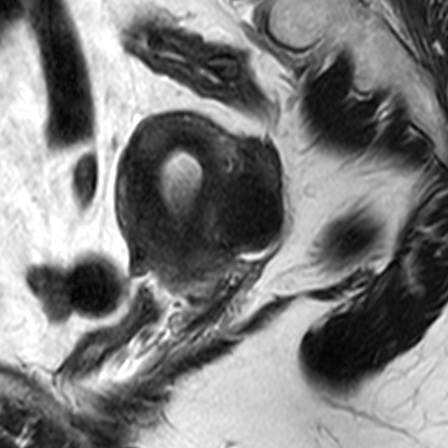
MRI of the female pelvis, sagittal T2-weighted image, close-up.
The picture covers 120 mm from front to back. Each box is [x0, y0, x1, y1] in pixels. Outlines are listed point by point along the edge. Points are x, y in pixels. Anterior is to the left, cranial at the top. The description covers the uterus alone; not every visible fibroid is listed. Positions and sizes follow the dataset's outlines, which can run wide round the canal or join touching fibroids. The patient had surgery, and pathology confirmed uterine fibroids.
The plane lies through the body of the uterus and its endometrium. There is a 2.1 x 1.9 cm intramural/subserosal fibroid low in the posterior body, near the isthmus. It lies mostly within the myometrium and has a subserosal part. It is T2 hypointense to the myometrium.
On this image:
- Uterus: box [116, 112, 283, 297]
- Endometrial canal: box [157, 148, 200, 214]
- Fibroid: box [211, 175, 275, 248]